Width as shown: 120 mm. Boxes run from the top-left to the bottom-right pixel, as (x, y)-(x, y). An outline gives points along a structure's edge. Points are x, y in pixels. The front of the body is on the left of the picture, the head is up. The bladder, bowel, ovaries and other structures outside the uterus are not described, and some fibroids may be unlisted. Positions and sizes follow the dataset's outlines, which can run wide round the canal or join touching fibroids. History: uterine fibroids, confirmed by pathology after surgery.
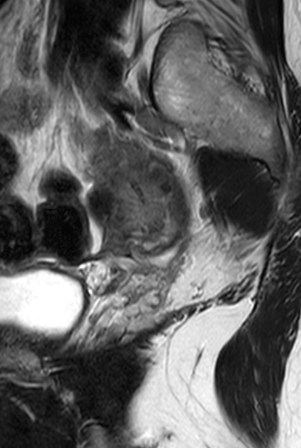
MRI of the uterus, T2-weighted sagittal section, close-up.
The slice passes through the lateral part of the uterus. An intramural leiomyoma measures 1.4 x 0.9 cm. On T2 it is hypointense relative to the myometrium.
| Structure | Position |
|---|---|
| uterus | outline (106, 141) (139, 144) (175, 175) (189, 217) (185, 231) (168, 248) (151, 254) (113, 251) (91, 218) (86, 197) (96, 181) (96, 152) |
| leiomyoma | outline (104, 187) (108, 190) (112, 197) (111, 211) (108, 218) (105, 220) (97, 218) (90, 206) (90, 196) (93, 192) (96, 189) |